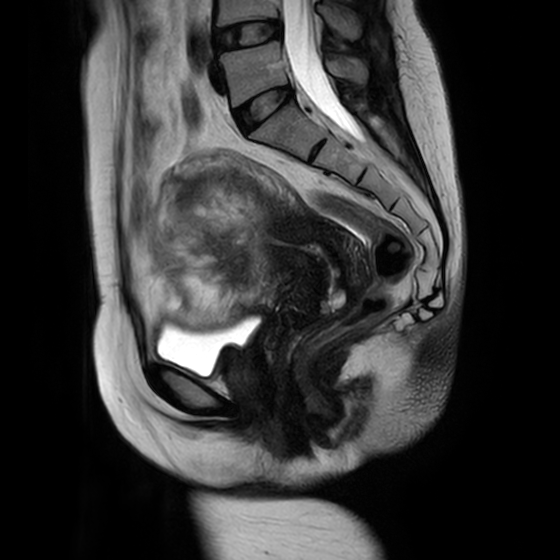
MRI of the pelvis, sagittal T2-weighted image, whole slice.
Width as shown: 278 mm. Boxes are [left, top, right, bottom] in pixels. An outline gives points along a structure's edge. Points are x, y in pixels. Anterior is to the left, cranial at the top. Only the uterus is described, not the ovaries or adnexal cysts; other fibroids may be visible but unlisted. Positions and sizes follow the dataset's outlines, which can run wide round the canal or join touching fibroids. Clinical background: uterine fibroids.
This image runs along the endocervical canal and up the endometrial canal. A 7.4 x 6.3 cm fibroid is seen. It has heterogeneous T2 signal. There are nabothian cysts, up to 1.0 cm.
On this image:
- Uterus with any fibroids: outline 214,149 237,152 277,172 315,211 355,237 367,263 368,284 332,312 302,321 285,318 277,304 259,297 222,322 194,325 180,318 162,301 152,281 158,186 174,166
- Endometrial and endocervical canal: outline 266,234 285,243 317,244 322,248 334,268 333,273 338,288 331,295 331,305 336,308 330,308 328,305 331,303 328,297 332,289 329,287 331,271 326,259 314,251 264,243
- Fibroid: outline 213,180 233,182 263,204 268,216 263,250 270,279 263,293 233,317 194,325 169,308 153,285 152,232 165,205
- Nabothian cyst 1: box [332, 289, 345, 307]
- Nabothian cyst 2: box [321, 301, 330, 313]
- Nabothian cyst 3: box [334, 267, 339, 276]
- Nabothian cyst 4: box [328, 288, 331, 293]